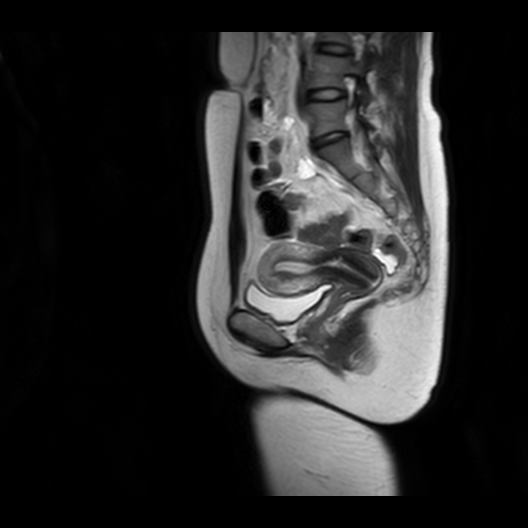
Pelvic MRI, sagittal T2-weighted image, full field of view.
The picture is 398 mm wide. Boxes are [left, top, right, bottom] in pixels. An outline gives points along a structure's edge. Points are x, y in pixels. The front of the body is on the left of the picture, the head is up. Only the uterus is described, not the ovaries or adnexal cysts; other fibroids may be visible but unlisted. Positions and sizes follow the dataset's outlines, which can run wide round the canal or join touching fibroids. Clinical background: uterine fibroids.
Level: along the endocervical canal and up the endometrial canal. The uterus is anteverted. In this plane the uterus measures 90 x 40 mm. Endometrial thickness is about 9 mm here.
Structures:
- Uterus with any fibroids: outline 282,243 360,255 375,268 376,281 367,289 359,290 324,279 313,288 293,294 270,291 260,280 259,262 267,248
- Endometrial and endocervical canal: outline 338,256 340,256 342,260 351,267 362,272 376,281 370,286 370,284 365,280 345,271 339,266 320,266 314,268 311,272 303,274 293,274 287,270 273,272 273,265 276,261 279,260 298,260 305,263 317,264